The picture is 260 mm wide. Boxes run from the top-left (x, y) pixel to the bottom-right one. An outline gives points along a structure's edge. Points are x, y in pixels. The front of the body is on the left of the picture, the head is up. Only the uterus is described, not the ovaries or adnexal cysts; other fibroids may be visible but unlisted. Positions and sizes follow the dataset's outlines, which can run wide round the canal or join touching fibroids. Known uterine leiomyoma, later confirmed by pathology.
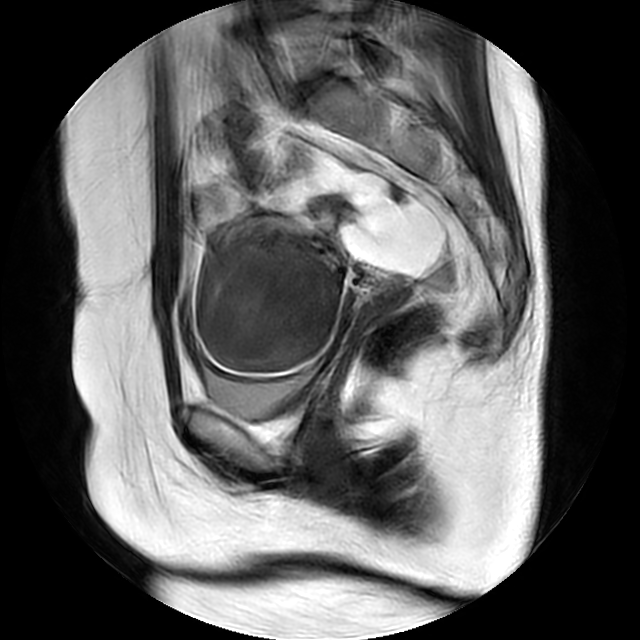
Pelvic MRI, T2-weighted sagittal image, whole slice.
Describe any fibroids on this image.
A 59 x 55 mm leiomyoma is seen.
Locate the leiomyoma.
Box (199, 245) to (338, 370).
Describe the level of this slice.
The slice passes through the lateral part of the uterus, away from the endometrium.